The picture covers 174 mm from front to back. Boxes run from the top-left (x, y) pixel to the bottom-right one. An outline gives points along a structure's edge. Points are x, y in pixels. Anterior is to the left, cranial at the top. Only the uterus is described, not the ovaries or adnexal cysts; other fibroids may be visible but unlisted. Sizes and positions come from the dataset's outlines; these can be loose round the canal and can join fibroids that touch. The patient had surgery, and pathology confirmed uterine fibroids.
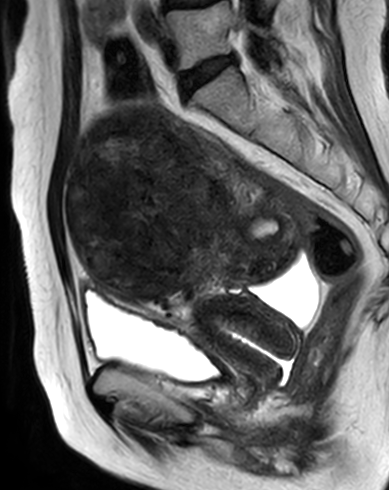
Pelvic MRI, sagittal T2 slice, magnified view.
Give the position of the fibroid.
Box (66, 104) to (226, 299).
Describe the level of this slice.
This image runs along the endocervical canal and up the endometrial canal.
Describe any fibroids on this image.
A fibroid in the anterior uterine body measures 8.8 x 7.2 cm. On T2 it is hypointense relative to the myometrium.